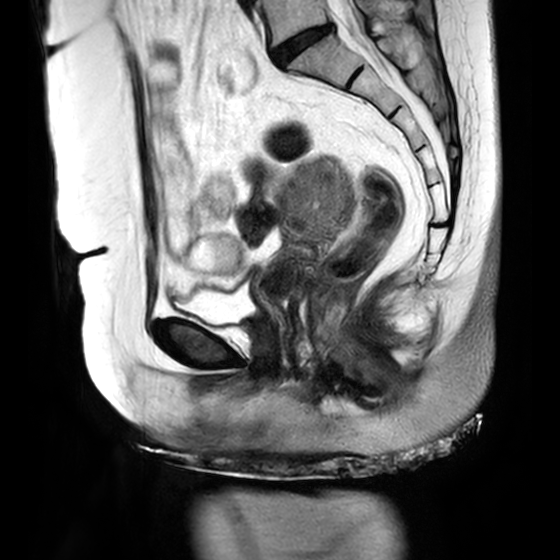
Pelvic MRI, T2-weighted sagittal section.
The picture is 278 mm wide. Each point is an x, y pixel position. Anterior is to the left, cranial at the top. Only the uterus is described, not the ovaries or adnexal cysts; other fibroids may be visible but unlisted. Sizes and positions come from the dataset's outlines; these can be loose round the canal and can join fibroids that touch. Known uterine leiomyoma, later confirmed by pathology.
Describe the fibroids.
This slice shows at least three myomas. Myoma 1 at (297, 224): 10 x 9 mm, intramural, T2 hypointense to the myometrium. Myoma 2 at (326, 178): 9 x 8 mm, intramural. Myoma 3 at (291, 183): 6 x 3 mm, intramural, in the anterior body.
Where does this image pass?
Level: through the myometrium, at the margin of the endometrial canal.
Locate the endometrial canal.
(315, 204).